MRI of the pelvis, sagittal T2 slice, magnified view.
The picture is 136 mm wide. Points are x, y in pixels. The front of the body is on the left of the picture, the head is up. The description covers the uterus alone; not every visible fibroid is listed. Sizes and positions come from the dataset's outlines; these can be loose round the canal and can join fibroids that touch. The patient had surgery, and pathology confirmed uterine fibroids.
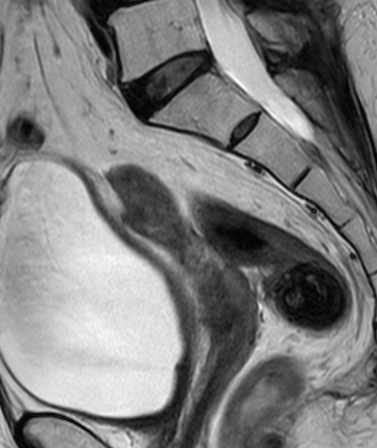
This image runs through the myometrium, at the margin of the endometrial canal. An 11 x 10 mm intramural leiomyoma is seen at (151, 210). It is larger on neighboring slices. It is about isointense to the myometrium on T2.